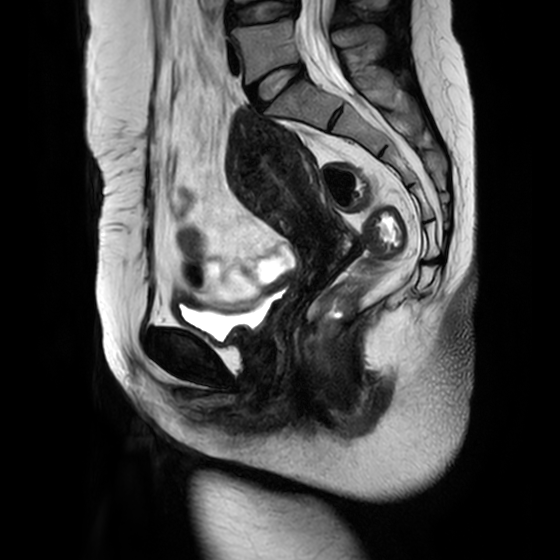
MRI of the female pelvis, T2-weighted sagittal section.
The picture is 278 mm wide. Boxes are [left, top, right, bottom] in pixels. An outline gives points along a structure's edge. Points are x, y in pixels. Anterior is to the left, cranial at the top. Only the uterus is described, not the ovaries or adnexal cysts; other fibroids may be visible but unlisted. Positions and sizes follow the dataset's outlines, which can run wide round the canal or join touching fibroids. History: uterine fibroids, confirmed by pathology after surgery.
The slice passes through the endometrial canal. A 13 x 11 mm fibroid is seen at the anterior fundus at (248, 160).